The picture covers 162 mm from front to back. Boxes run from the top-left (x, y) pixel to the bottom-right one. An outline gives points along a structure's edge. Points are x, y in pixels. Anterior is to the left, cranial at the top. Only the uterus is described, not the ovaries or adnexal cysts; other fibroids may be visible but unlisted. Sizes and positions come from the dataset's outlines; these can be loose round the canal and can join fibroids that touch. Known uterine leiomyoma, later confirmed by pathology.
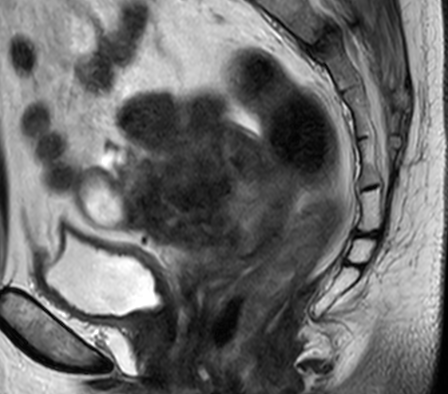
MRI of the pelvis, sagittal T2 slice, magnified view.
Level: through the lateral part of the uterus. A myoma measures 63 x 49 mm.
The uterus with any fibroids lies at box (130, 124) to (300, 294).
The myoma lies at box (130, 124) to (300, 258).